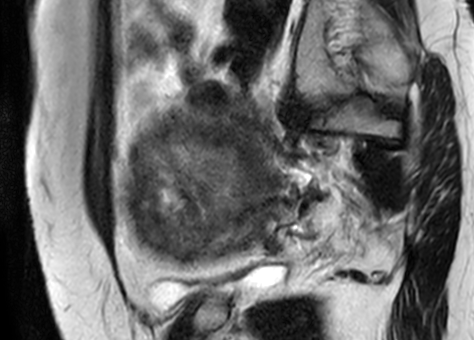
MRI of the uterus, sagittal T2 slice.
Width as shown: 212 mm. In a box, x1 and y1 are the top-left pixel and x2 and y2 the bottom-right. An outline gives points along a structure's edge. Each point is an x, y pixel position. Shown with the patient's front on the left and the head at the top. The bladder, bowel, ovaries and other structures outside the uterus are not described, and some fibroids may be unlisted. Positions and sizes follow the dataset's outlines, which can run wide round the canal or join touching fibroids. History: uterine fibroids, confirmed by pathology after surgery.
The plane lies through the lateral part of the uterus. A 28 x 23 mm fibroid is seen at (199, 185). It is larger on neighboring slices. It is T2 isointense to the myometrium.